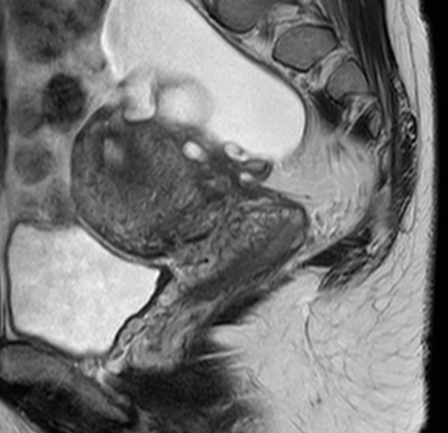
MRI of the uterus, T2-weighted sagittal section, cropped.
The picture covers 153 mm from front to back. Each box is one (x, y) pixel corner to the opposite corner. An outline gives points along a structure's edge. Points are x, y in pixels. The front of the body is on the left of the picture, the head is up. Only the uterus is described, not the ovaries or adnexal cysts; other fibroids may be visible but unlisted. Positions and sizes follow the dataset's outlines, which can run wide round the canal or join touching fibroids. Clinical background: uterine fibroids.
The plane lies through the myometrium, at the margin of the endometrial canal.
Positions:
- Uterus with any fibroids: box (74, 106) to (243, 254)
- Endometrial canal: box (105, 142) to (120, 162)